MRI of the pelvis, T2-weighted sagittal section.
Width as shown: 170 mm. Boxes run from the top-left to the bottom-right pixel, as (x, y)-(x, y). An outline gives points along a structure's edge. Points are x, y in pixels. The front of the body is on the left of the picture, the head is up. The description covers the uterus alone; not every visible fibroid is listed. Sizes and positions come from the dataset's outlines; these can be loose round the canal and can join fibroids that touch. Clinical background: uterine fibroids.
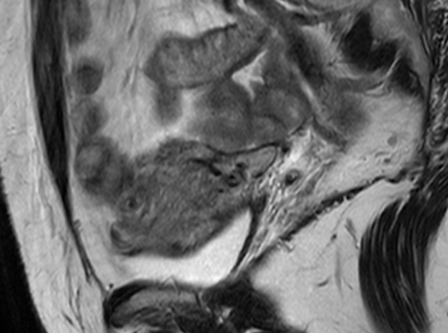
The slice passes through the lateral part of the uterus, away from the endometrium.
On this image:
- Whole uterus: outline (181, 145) (211, 146) (232, 155) (244, 168) (246, 187) (199, 238) (155, 243) (122, 222) (120, 200) (146, 164)